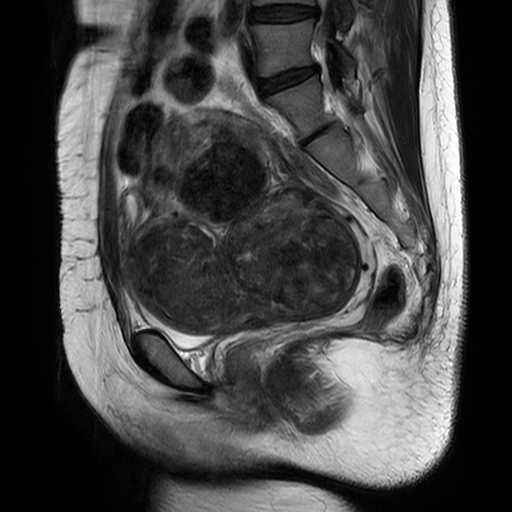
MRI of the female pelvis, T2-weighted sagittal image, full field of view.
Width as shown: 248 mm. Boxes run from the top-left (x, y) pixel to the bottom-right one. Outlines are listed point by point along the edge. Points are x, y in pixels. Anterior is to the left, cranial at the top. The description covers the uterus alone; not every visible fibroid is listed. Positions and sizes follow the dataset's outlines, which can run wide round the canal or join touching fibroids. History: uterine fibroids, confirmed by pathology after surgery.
The plane lies through the lateral part of the uterus. At least four myomas are seen. Myoma 1 at (288, 247): 66 x 54 mm. Myoma 2 at (180, 266): 59 x 44 mm, intramural, reaching the serosa. Myoma 3 at (225, 176): 45 x 36 mm, T2 hypointense to the myometrium. Myoma 4 at (161, 174): 11 x 9 mm, T2 hypointense to the myometrium.